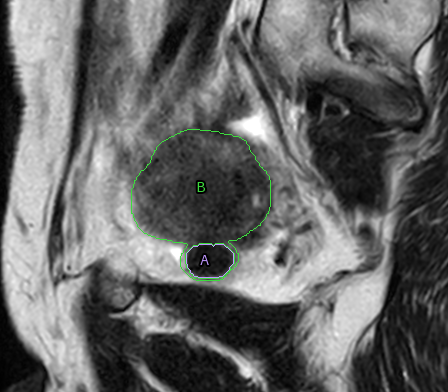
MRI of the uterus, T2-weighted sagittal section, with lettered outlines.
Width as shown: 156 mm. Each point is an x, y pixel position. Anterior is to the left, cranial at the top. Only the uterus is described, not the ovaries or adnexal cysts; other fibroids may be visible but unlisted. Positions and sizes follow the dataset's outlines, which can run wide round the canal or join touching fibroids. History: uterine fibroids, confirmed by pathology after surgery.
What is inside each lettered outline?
A: myoma
B: myometrium
This image runs through the lateral part of the uterus. There is a 17 x 13 mm intramural/subserosal myoma at (204, 260). On T2 it is hypointense relative to the myometrium.